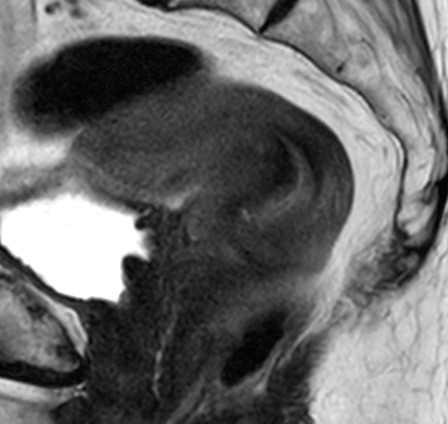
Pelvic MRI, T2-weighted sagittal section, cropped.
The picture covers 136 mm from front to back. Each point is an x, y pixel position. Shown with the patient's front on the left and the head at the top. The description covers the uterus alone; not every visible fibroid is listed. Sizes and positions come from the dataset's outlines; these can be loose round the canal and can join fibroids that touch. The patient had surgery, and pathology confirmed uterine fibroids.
This image runs through the cervix and its canal but beside the endometrium.
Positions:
- Myometrium: (219, 137)
- Endocervical canal: (266, 214)